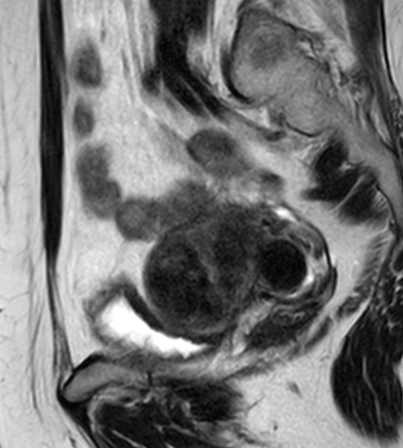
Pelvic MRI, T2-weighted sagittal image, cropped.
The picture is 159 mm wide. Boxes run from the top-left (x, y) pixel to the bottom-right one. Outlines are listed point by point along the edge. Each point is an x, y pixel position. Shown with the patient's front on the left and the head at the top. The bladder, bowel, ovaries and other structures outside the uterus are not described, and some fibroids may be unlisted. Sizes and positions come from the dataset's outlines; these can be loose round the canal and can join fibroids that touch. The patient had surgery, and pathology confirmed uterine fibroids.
This image runs through the lateral part of the uterus, away from the endometrium. Two leiomyomas are recorded on this image. Leiomyoma 1: 42 x 38 mm, intramural/subserosal, heterogeneous T2 signal. Leiomyoma 2: 22 x 18 mm, intramural, T2 hypointense to the myometrium. Leiomyoma 1 is larger on neighboring slices.
[{"name": "uterus", "at": "box (145, 203) to (323, 331)"}, {"name": "leiomyoma 1", "at": "box (149, 223) to (245, 328)"}, {"name": "leiomyoma 2", "at": "box (259, 240) to (305, 292)"}]